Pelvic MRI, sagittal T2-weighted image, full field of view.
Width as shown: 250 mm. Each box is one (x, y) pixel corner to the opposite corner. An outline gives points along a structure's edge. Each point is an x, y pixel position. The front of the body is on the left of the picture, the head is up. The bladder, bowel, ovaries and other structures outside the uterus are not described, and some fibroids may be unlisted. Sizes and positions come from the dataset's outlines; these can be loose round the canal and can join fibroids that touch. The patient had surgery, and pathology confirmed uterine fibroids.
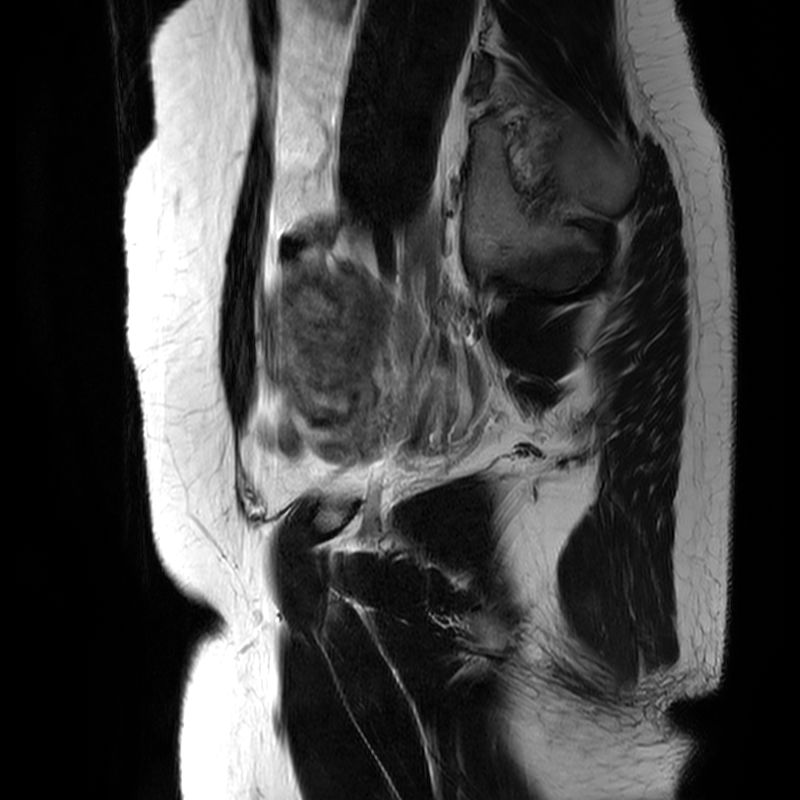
Level: through the lateral part of the uterus. A 33 x 23 mm leiomyoma is seen. This slice cuts it off-center. It is about isointense to the myometrium on T2.
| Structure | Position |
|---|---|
| uterus with any fibroids | box (262, 253) to (387, 422) |
| leiomyoma | box (278, 285) to (356, 389) |